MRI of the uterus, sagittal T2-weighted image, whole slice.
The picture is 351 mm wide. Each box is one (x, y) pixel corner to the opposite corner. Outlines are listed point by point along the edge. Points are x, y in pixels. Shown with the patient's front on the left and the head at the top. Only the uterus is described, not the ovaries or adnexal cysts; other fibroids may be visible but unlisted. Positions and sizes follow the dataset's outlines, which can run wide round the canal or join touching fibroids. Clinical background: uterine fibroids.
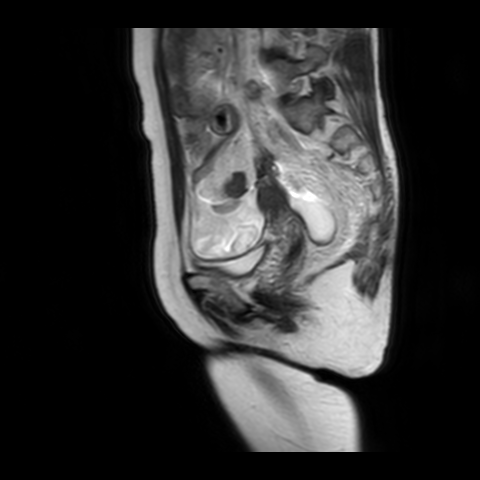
The slice passes through the lateral part of the uterus.
Uterus with any fibroids (part 1): outline 263,187 273,187 281,191 287,207 280,215 268,217 263,214 258,204 258,195.
Uterus with any fibroids (part 2): outline 296,238 300,239 302,250 294,259 287,260 285,258 285,255 288,247 290,243.